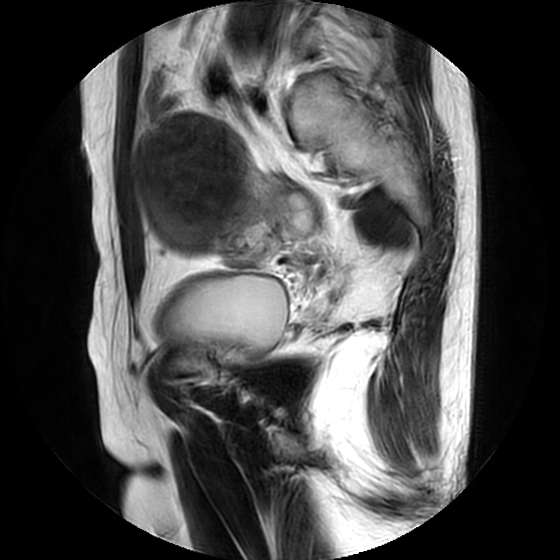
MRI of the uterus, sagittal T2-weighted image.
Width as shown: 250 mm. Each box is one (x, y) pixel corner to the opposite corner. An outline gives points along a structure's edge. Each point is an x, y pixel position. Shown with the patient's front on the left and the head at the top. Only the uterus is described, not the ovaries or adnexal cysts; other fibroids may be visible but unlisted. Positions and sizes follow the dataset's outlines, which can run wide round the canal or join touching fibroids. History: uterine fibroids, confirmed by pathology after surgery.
The slice passes through the lateral part of the uterus. A 49 x 42 mm fibroid is seen. On T2 it is hypointense relative to the myometrium.
Uterus: outline 188,111 225,122 239,133 257,164 278,175 290,200 294,238 250,269 235,269 215,252 174,252 149,230 134,177 134,152 155,123.
The fibroid occupies outline 178,124 220,129 228,149 244,164 240,193 222,216 192,222 166,208 145,178 147,138.